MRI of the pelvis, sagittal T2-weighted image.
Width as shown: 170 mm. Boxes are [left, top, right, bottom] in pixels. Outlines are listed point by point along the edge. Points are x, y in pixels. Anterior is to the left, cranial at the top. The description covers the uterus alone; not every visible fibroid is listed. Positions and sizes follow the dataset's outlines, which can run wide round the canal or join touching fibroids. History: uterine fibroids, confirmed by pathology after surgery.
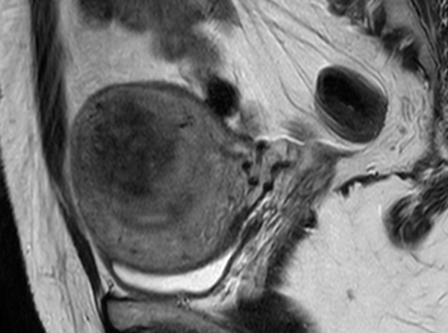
This image runs through the edge of the endometrial canal. A 3.6 x 3.0 cm intramural leiomyoma is seen high in the posterior body, near the fundus. It is T2 hypointense to the myometrium.
Structures:
- Whole uterus: box [70, 84, 253, 270]
- Endometrial canal: box [139, 215, 166, 222]
- Leiomyoma: box [95, 107, 180, 191]